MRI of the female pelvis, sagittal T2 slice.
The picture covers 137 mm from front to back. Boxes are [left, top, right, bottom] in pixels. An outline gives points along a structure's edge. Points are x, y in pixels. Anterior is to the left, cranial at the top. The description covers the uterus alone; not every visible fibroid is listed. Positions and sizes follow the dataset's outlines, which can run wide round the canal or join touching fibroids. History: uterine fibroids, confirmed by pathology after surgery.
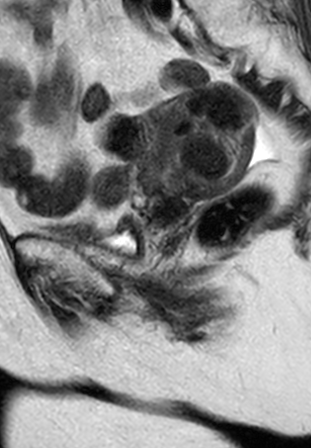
Findings: This image runs through the lateral part of the uterus. This slice shows at least three myomas. Myoma 1 at (220, 103): 29 x 22 mm, intramural/subserosal. Myoma 2 at (205, 155): 31 x 18 mm. Myoma 3 at (122, 134): 22 x 18 mm, subserosal. All are hypointense to the myometrium on T2. Myoma 1 lies mostly within the myometrium and has a subserosal part.
Impression: Uterine myomas; the largest on this image measures 29 x 22 mm.